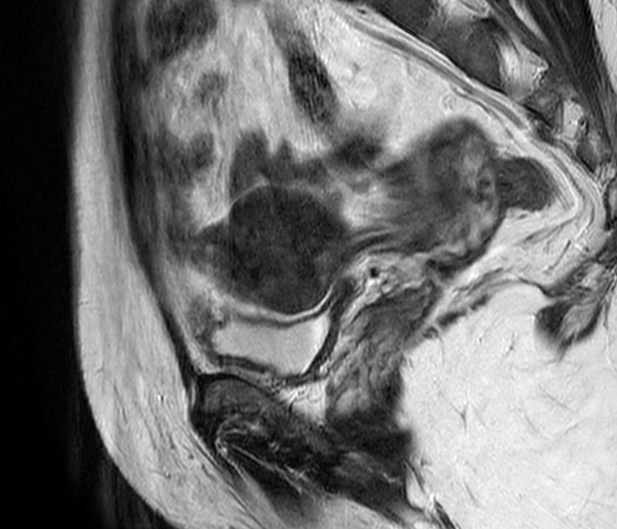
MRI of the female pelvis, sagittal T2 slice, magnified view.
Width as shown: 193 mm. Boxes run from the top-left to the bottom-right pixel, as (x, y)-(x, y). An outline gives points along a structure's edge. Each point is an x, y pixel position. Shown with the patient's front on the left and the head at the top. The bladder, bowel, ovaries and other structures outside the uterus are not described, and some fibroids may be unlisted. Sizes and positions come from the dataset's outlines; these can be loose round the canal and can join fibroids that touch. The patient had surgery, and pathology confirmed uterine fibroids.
The plane lies through the lateral part of the uterus. A fibroid measures 5.0 x 4.1 cm. On T2 it is hypointense relative to the myometrium.
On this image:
- Uterus: outline (449, 124) (469, 124) (478, 132) (488, 166) (485, 216) (463, 240) (440, 234) (419, 157) (421, 149)
- Fibroid: outline (260, 187) (312, 194) (343, 219) (347, 240) (330, 287) (305, 311) (240, 300) (190, 262) (204, 229)